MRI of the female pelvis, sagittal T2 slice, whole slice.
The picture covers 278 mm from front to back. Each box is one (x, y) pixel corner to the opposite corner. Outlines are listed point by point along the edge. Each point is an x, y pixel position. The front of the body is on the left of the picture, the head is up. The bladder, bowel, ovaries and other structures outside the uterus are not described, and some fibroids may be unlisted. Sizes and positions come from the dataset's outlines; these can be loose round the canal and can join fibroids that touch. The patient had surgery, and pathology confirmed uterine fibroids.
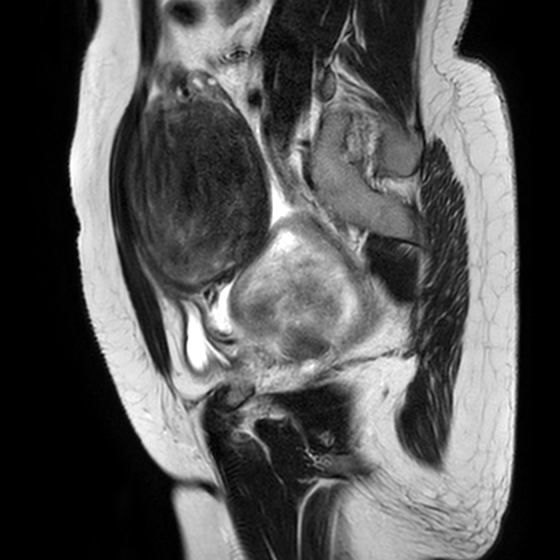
Findings: The slice passes through the lateral part of the uterus, away from the endometrium. There is a 91 x 77 mm intramural/subserosal myoma. It lies mostly within the myometrium and has a subserosal part.
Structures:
- Uterus with any fibroids: box (127, 90) to (272, 294)
- Myoma: box (127, 103) to (271, 283)
Impression: Intramural/subserosal uterine myoma, 91 x 77 mm in this plane.